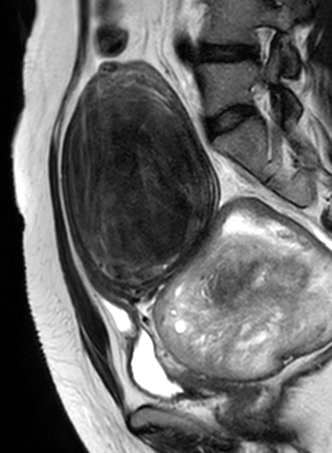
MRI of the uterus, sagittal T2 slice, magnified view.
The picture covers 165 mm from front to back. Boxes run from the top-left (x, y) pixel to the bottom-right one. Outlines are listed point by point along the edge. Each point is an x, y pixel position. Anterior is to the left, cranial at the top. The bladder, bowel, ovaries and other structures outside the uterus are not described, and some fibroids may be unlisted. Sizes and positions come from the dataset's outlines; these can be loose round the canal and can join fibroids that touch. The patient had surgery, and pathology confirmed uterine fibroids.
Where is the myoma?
Box (68, 88) to (213, 283).
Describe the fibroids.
There is a 97 x 74 mm intramural/subserosal myoma. It lies mostly within the myometrium and has a subserosal part. On T2 it is hypointense relative to the myometrium.
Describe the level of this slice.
Level: through the lateral part of the uterus, away from the endometrium.